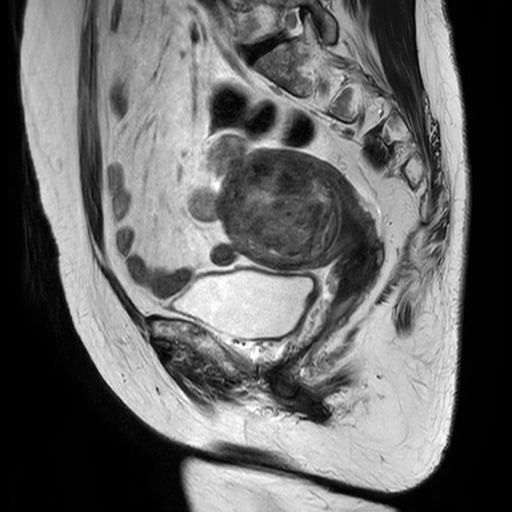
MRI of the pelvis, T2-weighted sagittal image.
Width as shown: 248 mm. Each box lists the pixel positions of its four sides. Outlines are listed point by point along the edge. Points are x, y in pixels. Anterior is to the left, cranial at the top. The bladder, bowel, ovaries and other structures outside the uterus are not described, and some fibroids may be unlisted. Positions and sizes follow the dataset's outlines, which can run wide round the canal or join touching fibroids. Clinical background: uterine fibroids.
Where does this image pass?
The plane lies through the endometrial canal.
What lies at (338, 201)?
Endometrium.
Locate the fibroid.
Box left=223, top=160, right=337, bottom=263.
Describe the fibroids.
A transmural (submucosal/subserosal) fibroid measures 59 x 54 mm. It spans the myometrium from the endometrium to the serosa. It has heterogeneous T2 signal.